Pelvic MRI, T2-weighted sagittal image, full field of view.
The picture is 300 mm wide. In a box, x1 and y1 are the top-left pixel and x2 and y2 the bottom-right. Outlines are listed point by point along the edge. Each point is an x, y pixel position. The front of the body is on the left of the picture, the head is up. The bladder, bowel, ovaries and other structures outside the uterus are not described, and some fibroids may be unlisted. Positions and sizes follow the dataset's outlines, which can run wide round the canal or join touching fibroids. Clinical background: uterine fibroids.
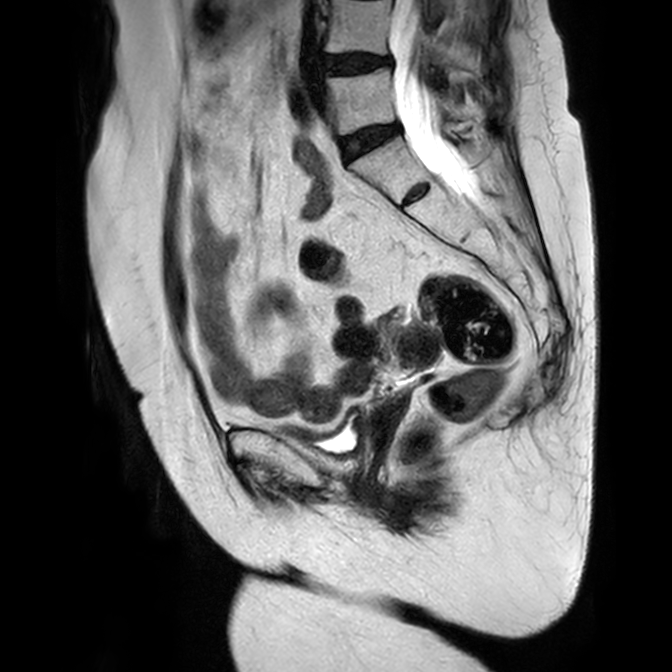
Findings: Level: through fibroid tissue at the edge of the uterus. This slice shows at least two fibroids. Fibroid 1 at (417, 344): 23 x 23 mm, heterogeneous T2 signal. Fibroid 2 at (361, 342): 23 x 18 mm, T2 hypointense to the myometrium.
Impression: Uterine fibroids; the largest on this image measures 23 x 23 mm.